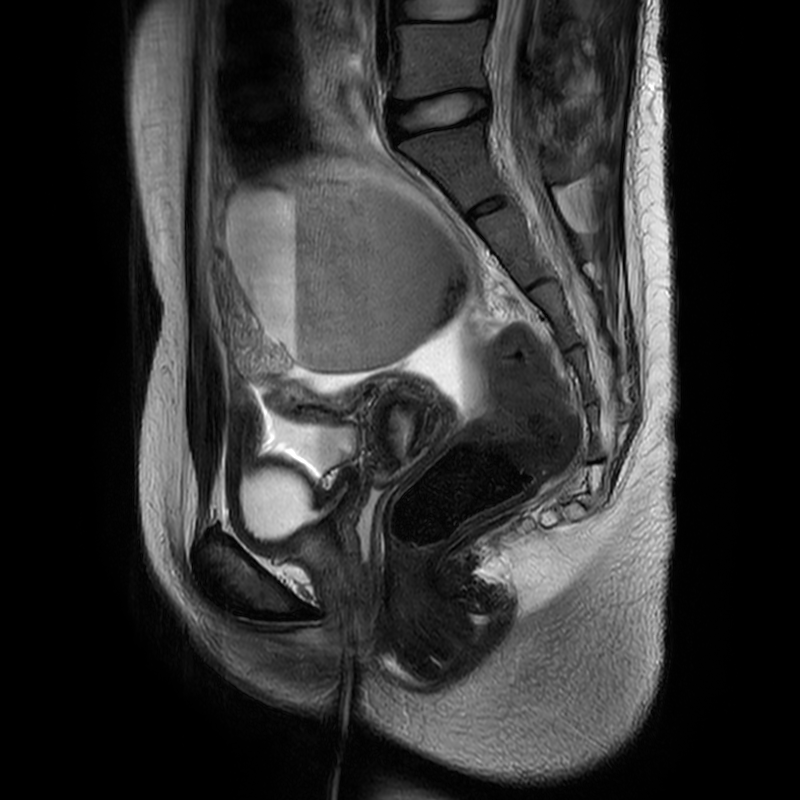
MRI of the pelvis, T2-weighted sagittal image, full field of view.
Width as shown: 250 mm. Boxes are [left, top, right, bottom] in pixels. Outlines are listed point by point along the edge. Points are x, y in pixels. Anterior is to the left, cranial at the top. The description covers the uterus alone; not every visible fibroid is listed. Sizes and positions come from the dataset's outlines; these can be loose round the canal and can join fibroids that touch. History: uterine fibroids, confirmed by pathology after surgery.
Level: through the cervix and its canal but beside the endometrium.
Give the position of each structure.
The uterus with any fibroids lies at outline 371,378 421,383 447,406 442,437 384,487 374,487 371,481 356,424 308,424 283,418 265,398 285,386 315,398 332,398.
The endocervical canal lies at outline 396,404 403,406 407,416 411,410 415,410 412,432 406,447 409,465 404,463 397,445 387,438 387,434 395,430 389,429 389,419 393,405.